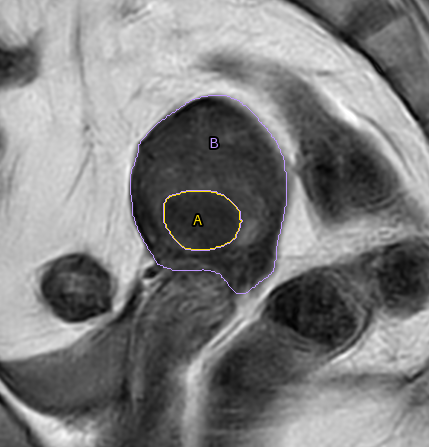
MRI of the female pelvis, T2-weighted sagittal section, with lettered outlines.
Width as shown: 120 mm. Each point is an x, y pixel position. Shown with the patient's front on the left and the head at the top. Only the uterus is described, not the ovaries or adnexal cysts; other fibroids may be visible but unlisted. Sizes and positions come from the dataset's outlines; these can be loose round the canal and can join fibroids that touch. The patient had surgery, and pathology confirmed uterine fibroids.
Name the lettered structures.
A: myoma
B: myometrium
The slice passes through the lateral part of the uterus, away from the endometrium. A myoma at (200, 220) measures 22 x 18 mm.